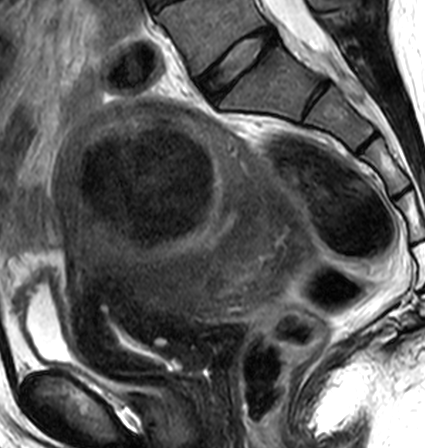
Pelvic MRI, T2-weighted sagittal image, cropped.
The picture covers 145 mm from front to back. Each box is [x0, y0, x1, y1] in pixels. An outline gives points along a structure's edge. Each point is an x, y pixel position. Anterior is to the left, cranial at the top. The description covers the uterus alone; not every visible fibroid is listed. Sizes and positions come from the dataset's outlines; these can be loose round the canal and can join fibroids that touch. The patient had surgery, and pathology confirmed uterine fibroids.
The plane lies through the endocervical canal and the edge of the endometrial canal. A 5.0 x 4.8 cm intramural fibroid is seen in the anterior body. There are nabothian cysts, up to 5 mm.
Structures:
- Uterus: outline 144,100 176,102 246,144 284,190 314,249 278,294 237,318 171,320 202,334 213,359 205,369 98,369 78,348 71,322 66,239 51,192 56,168 67,135 85,119
- Endocervical canal: outline 110,324 115,325 119,331 119,335 136,349 146,351 151,354 158,355 169,366 168,369 158,358 155,358 145,352 136,351 131,347 124,345 117,335 117,331 114,327
- Endometrial canal: outline 233,213 236,215 230,226 220,237 203,249 220,232 226,220
- Fibroid: outline 155,119 182,122 202,141 219,180 219,206 202,233 144,256 115,250 92,230 80,202 80,165 112,129
- Nabothian cyst 1: box [169, 359, 182, 371]
- Nabothian cyst 2: box [155, 339, 167, 347]
- Nabothian cyst 3: box [101, 305, 108, 316]